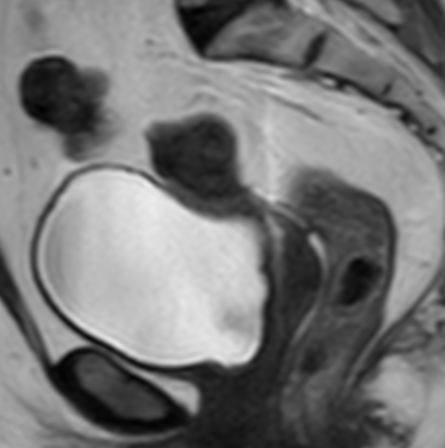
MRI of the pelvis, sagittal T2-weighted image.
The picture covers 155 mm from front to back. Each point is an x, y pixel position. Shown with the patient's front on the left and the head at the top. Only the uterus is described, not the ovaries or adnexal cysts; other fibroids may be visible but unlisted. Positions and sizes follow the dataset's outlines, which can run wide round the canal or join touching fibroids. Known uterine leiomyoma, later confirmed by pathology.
The slice passes through the lateral part of the uterus. An intramural fibroid measures 10 x 9 mm. It is T2 isointense to the myometrium.
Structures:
- Myometrium: (178, 152)
- Fibroid: (212, 141)